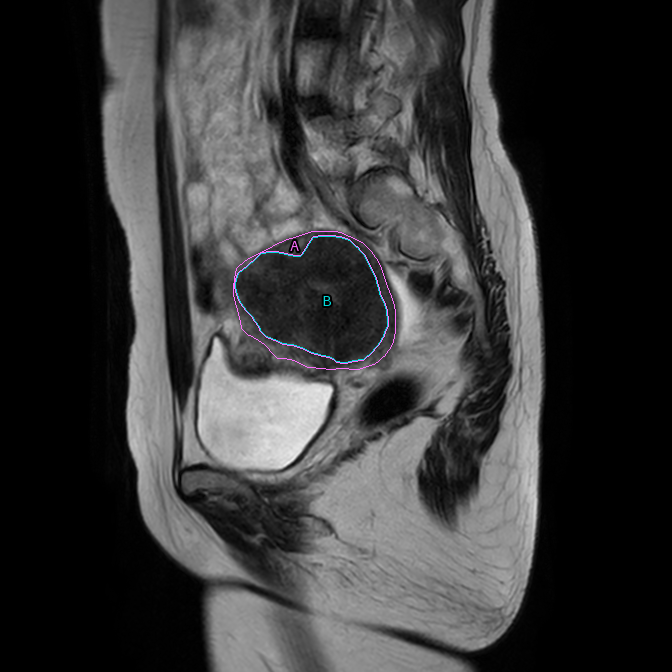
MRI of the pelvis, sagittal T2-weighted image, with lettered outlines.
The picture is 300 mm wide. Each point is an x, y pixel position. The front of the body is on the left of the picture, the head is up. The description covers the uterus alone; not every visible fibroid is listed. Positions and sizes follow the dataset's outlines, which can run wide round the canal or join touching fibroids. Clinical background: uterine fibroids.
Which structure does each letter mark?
A: myometrium
B: fibroid
The slice passes through the lateral part of the uterus. A 7.1 x 5.4 cm fibroid is seen. It is T2 hypointense to the myometrium.